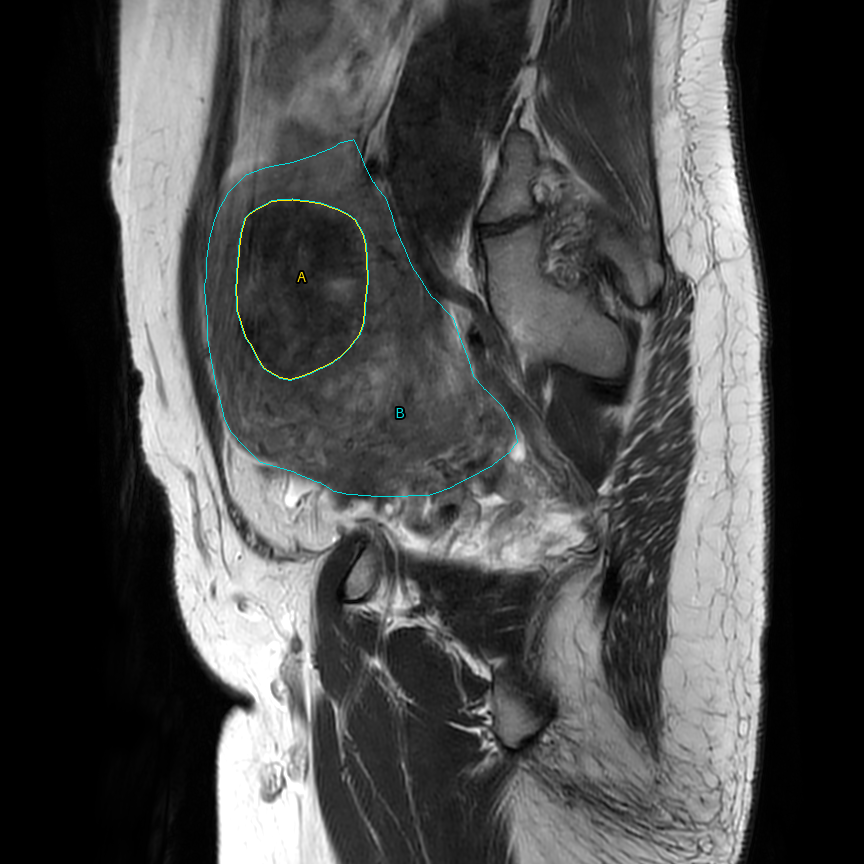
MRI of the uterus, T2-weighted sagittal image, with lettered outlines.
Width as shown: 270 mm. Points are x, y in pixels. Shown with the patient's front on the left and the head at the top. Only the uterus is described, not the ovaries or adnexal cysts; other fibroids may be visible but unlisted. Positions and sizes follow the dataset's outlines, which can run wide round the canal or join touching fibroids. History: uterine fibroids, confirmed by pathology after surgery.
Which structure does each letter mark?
A: myoma
B: myometrium
This image runs through the lateral part of the uterus, away from the endometrium. A 57 x 41 mm intramural myoma is seen. On T2 it is hypointense relative to the myometrium.